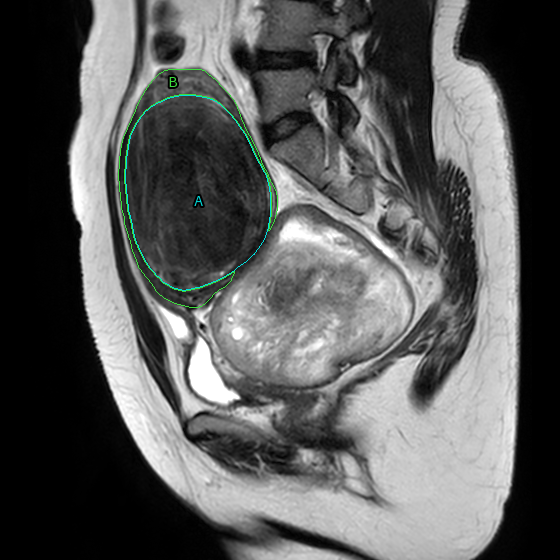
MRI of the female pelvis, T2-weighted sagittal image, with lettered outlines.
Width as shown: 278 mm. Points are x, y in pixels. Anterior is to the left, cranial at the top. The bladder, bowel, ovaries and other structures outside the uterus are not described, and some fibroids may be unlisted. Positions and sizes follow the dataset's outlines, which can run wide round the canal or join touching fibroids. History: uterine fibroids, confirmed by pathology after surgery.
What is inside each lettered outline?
A: fibroid
B: myometrium
The plane lies through the lateral part of the uterus. There is a 97 x 74 mm intramural/subserosal fibroid. On T2 it is hypointense relative to the myometrium.